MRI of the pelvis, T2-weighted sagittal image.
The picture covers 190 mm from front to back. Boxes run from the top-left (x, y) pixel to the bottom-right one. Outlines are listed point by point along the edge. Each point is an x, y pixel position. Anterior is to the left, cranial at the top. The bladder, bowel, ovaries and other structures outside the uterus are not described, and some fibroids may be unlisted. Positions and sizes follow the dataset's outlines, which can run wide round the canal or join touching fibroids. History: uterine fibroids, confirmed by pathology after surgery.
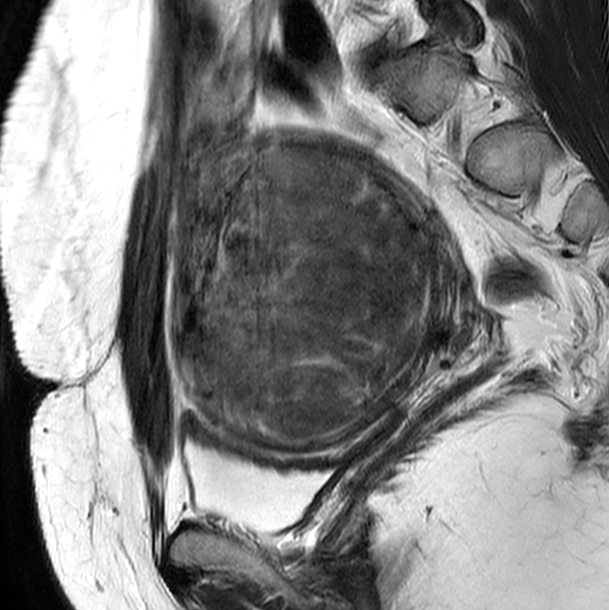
The plane lies through the lateral part of the uterus, away from the endometrium. A 93 x 80 mm myoma is seen. It is about isointense to the myometrium on T2.